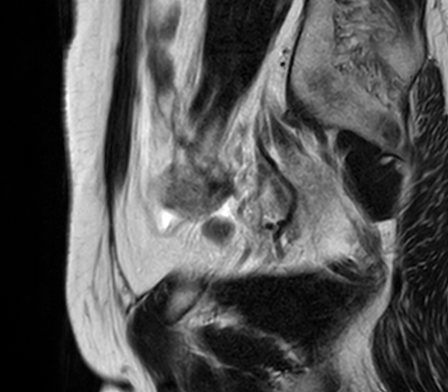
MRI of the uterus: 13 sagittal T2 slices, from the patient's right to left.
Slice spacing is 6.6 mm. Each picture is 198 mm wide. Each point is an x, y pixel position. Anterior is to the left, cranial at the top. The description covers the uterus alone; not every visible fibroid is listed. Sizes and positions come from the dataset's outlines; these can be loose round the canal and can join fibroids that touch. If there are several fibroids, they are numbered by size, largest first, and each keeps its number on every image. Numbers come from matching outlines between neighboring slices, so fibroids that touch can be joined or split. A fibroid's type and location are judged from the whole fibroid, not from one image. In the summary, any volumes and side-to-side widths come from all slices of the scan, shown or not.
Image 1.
The plane lies through the right lateral part of the uterus.
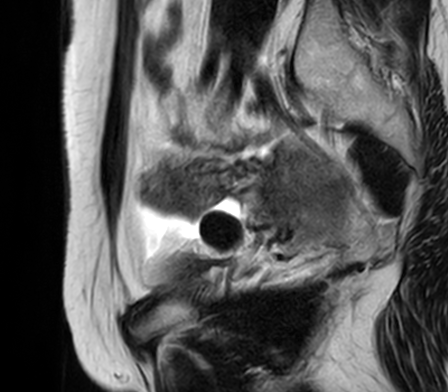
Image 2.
This image runs through the right lateral part of the uterus, away from the endometrium. One myoma is recorded on this image. Myoma 1 at (303, 198): 52 x 42 mm.
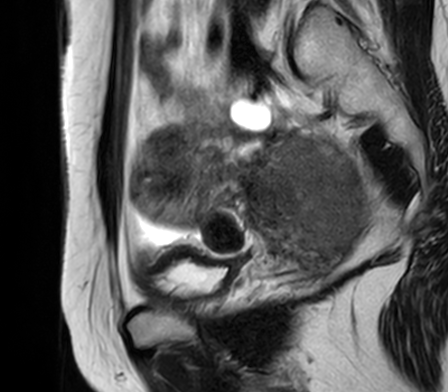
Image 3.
This image runs through the myometrium, at the margin of the endometrial canal. One myoma is recorded on this image. Myoma 1 at (306, 200): 67 x 56 mm, transmural (submucosal/subserosal), in the posterior uterine body.
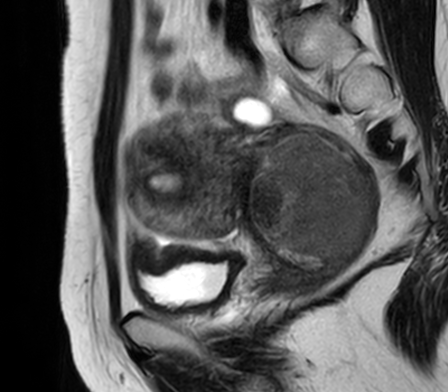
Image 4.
The plane lies through the endometrial canal. One myoma is recorded on this image. Myoma 1 at (314, 200): 68 x 59 mm, transmural (submucosal/subserosal), in the posterior uterine body.
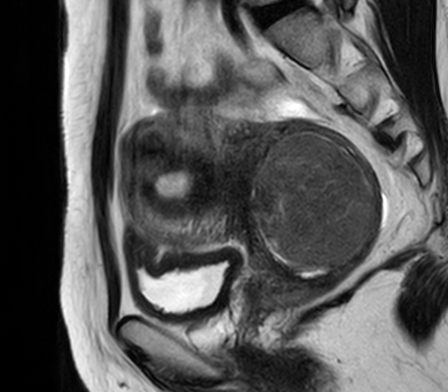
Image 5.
This image runs through the body of the uterus and its endometrium. At least two myomas are seen. Myoma 1 at (312, 200): 66 x 58 mm, transmural (submucosal/subserosal), in the posterior uterine body. Myoma 5 at (151, 141): 13 x 10 mm, intramural, at the posterior fundus, T2 hypointense to the myometrium.
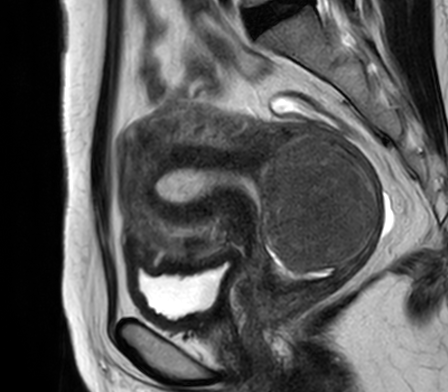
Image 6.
The slice passes through the endometrial and endocervical canals. In this plane the uterus measures 125 x 91 mm, myomas included. One myoma is recorded on this image. Myoma 1 at (319, 207): 62 x 56 mm, transmural (submucosal/subserosal), in the posterior uterine body.
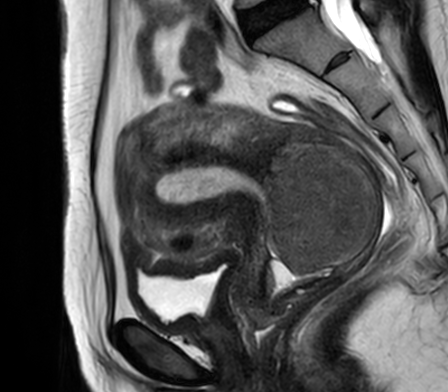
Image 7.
Level: along the endocervical canal and up the endometrial canal. At least two myomas are seen. Myoma 1 at (323, 208): 61 x 54 mm, transmural (submucosal/subserosal), in the posterior body. Myoma 7 at (181, 244): 12 x 8 mm, intramural, in the anterior body, T2 hypointense to the myometrium. There are nabothian cysts, up to 4 mm.
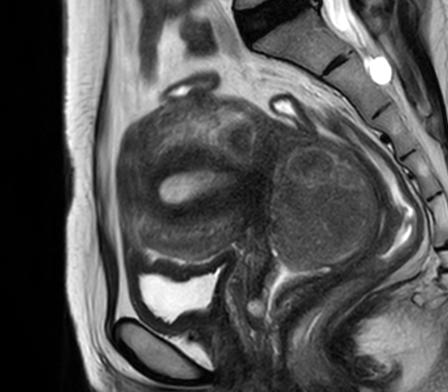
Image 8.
Level: through the endometrial and endocervical canals. Two myomas are recorded on this image. Myoma 1 at (321, 209): 56 x 49 mm, transmural (submucosal/subserosal), in the posterior uterine body. Myoma 2 at (240, 140): 12 x 12 mm, in the posterior uterine body. The endometrium is about 12 mm thick on this image. There is a nabothian cyst of 8 mm.
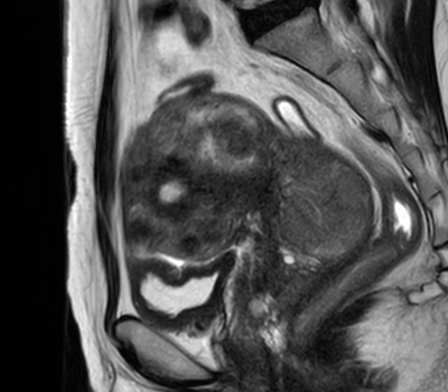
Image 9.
This image runs through the body of the uterus and its endometrium. Five myomas are recorded on this image. Myoma 1 at (324, 206): 48 x 43 mm, transmural (submucosal/subserosal), in the posterior body. Myoma 2 at (234, 137): 21 x 19 mm, intramural, in the posterior uterine body, T2 isointense to the myometrium. Myoma 4 at (139, 230): 13 x 11 mm, intramural/subserosal, at the anterior fundus, T2 hypointense to the myometrium. Myoma 6 at (190, 245): 10 x 10 mm, intramural, in the anterior body, T2 hypointense to the myometrium. Myoma 8 at (138, 174): 9 x 7 mm, intramural. There is a nabothian cyst of 7 mm.
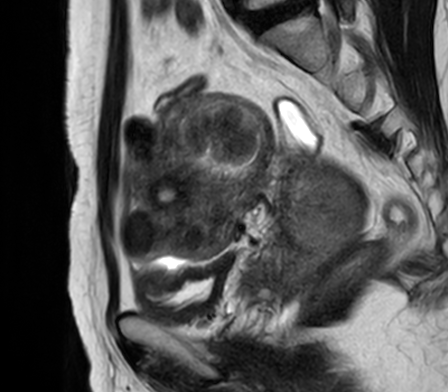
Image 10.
The plane lies through the endometrial canal. At least five myomas are seen. Myoma 1 at (323, 208): 43 x 39 mm, transmural (submucosal/subserosal), in the posterior uterine body. Myoma 2 at (228, 134): 35 x 28 mm, intramural, in the posterior uterine body, T2 isointense to the myometrium. Myoma 3 at (140, 133): 21 x 15 mm, at the posterior fundus, T2 hypointense to the myometrium. Myoma 4 at (138, 235): 23 x 14 mm, intramural/subserosal, at the anterior fundus, T2 hypointense to the myometrium. Myoma 6 at (194, 239): 12 x 8 mm, intramural, in the anterior uterine body, T2 hypointense to the myometrium.
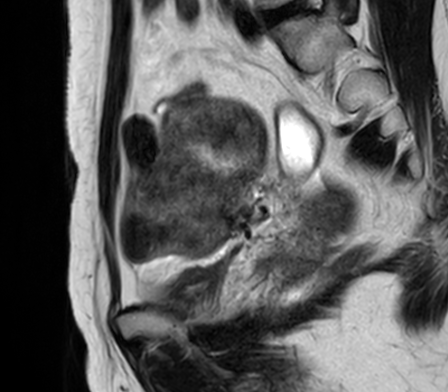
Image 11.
This image runs through the left lateral part of the uterus. At least four myomas are seen. Myoma 1 at (326, 214): 26 x 20 mm, in the posterior body. Myoma 2 at (225, 133): 34 x 24 mm, intramural, in the posterior uterine body, T2 isointense to the myometrium. Myoma 3 at (142, 149): 26 x 16 mm, in the posterior fundus, T2 hypointense to the myometrium. Myoma 4 at (134, 232): 23 x 14 mm, intramural/subserosal, at the anterior fundus, T2 hypointense to the myometrium.
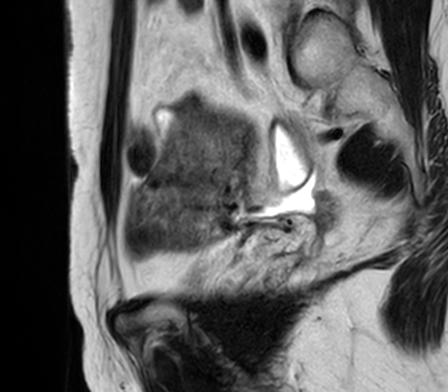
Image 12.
The plane lies through the left lateral part of the uterus, away from the endometrium. At least two myomas are seen. Myoma 3 at (141, 152): 24 x 14 mm, at the posterior fundus. Myoma 4 at (138, 239): 13 x 10 mm, intramural/subserosal, in the anterior fundus, T2 hypointense to the myometrium.
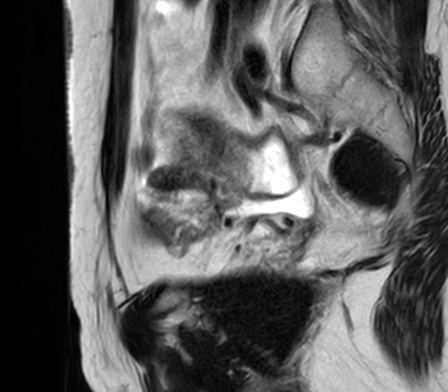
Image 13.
The plane lies through a fibroid, away from the endometrium. One myoma is recorded on this image. Myoma 3 at (143, 157): 13 x 12 mm, at the posterior fundus.
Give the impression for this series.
The uterus is anteverted. Uterine size with any fibroids: about 124 x 86 x 86 mm, 440 mL. At least eight myomas are recorded. Myoma 1, the largest (image 4): 68 x 59 x 66 mm, transmural (submucosal/subserosal), in the posterior body. Myoma 2 (image 10): 35 x 28 x 26 mm, intramural, in the posterior body, T2 isointense to the myometrium. Myoma 3 (image 11): 26 x 16 x 26 mm, in the posterior fundus, T2 hypointense to the myometrium. Total myoma volume is about 156 mL. Nabothian cysts are present, up to 8 mm.